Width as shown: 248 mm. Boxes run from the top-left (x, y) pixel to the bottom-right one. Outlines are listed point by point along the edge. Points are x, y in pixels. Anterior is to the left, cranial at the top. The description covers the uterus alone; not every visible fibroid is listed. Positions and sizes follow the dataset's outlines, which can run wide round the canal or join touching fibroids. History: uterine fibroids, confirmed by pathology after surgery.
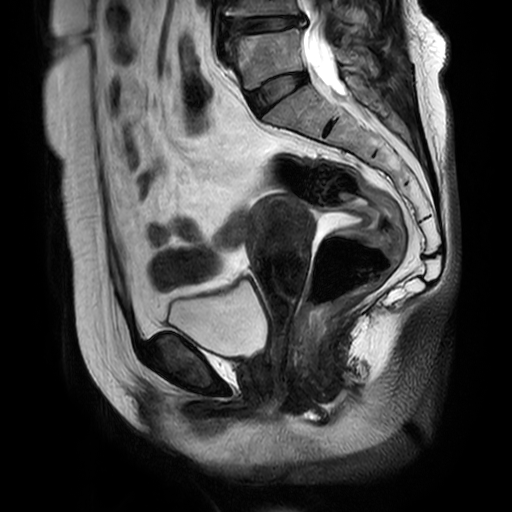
MRI of the female pelvis, T2-weighted sagittal section.
The slice passes through the endocervical canal, with the endometrium out of plane. There is a nabothian cyst of 2 mm.
Whole uterus: outline 272,194 287,194 300,199 313,215 315,224 309,245 300,254 306,260 306,267 298,293 291,309 282,317 274,314 270,307 245,247 248,212 258,200.
Endocervical canal (part 1): outline 273,266 274,277 278,281 278,283 280,285 283,293 287,296 286,298 280,293 278,293 276,290 276,284 272,274 272,267.
The endocervical canal (part 2) occupies box (288, 297) to (293, 302).
The nabothian cyst lies at box (292, 299) to (294, 302).